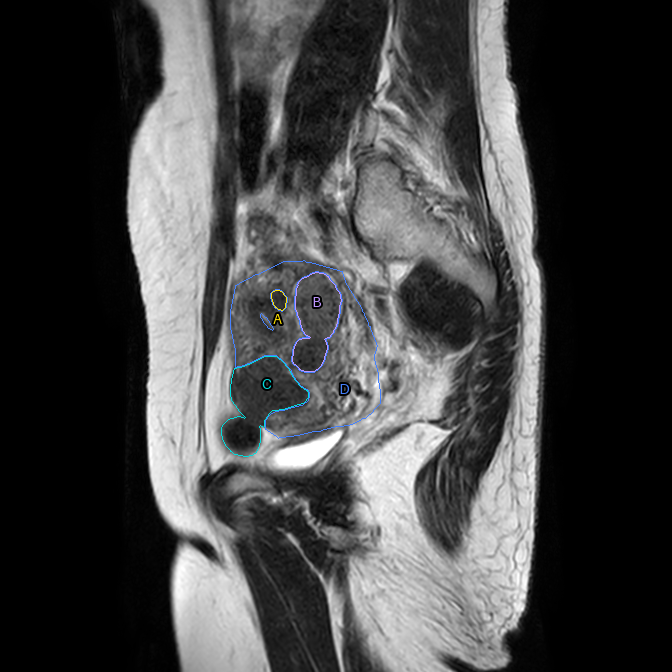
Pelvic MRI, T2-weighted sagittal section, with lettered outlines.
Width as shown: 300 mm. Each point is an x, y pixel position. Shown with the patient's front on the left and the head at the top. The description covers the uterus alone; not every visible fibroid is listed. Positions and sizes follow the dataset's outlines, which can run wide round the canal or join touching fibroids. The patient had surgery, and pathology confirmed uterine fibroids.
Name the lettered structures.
A: fibroid 3
B: fibroid 2
C: fibroid 1
D: myometrium
The plane lies through the edge of the endometrial canal. At least three fibroids are seen. Fibroid 1 at (267, 384): 48 x 36 mm, T2 hypointense to the myometrium. Fibroid 2 at (317, 302): 45 x 21 mm, intramural, reaching the serosa, T2 hypointense to the myometrium. Fibroid 3 at (279, 300): 10 x 7 mm.